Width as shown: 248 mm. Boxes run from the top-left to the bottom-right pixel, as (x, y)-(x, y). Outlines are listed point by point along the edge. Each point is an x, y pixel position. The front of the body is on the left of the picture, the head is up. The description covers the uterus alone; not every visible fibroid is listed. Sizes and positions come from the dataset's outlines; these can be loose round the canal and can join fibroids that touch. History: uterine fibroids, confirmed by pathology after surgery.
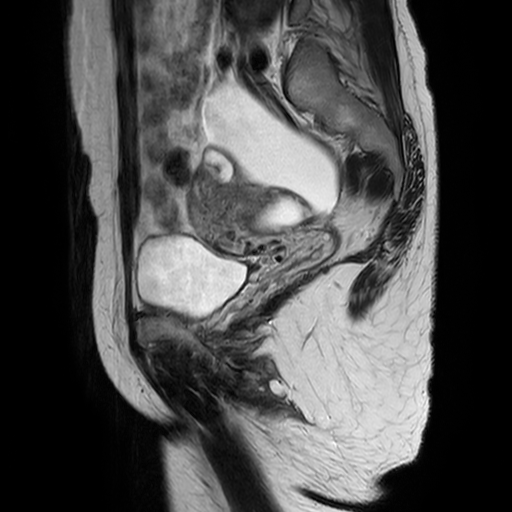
MRI of the pelvis, sagittal T2 slice.
The slice passes through the lateral part of the uterus, away from the endometrium.
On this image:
- Uterus with any fibroids: box (189, 170)-(254, 248)